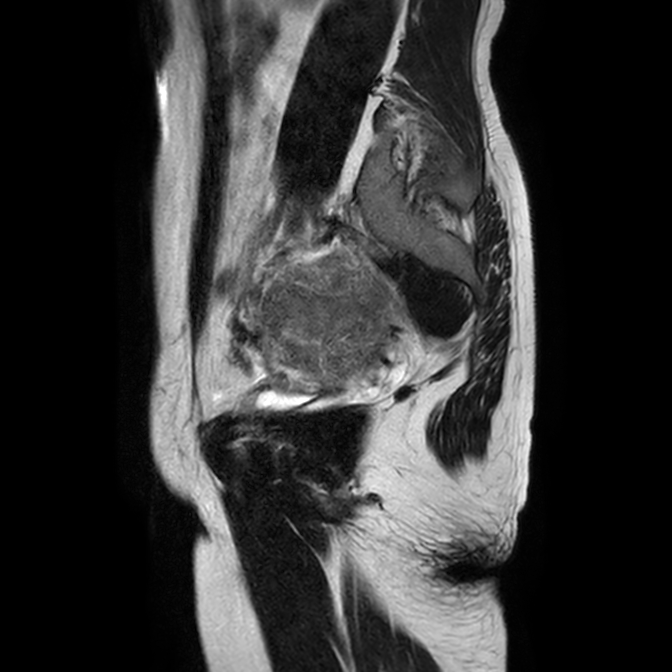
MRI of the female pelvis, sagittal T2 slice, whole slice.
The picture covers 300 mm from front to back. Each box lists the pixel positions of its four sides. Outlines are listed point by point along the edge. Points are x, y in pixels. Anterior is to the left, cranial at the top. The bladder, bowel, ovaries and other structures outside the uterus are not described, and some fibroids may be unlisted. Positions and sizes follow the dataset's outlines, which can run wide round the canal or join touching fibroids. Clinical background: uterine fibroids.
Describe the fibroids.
A fibroid measures 68 x 61 mm. It is T2 isointense to the myometrium.
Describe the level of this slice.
The slice passes through the lateral part of the uterus, away from the endometrium.
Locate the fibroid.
Box left=239, top=248, right=388, bottom=380.